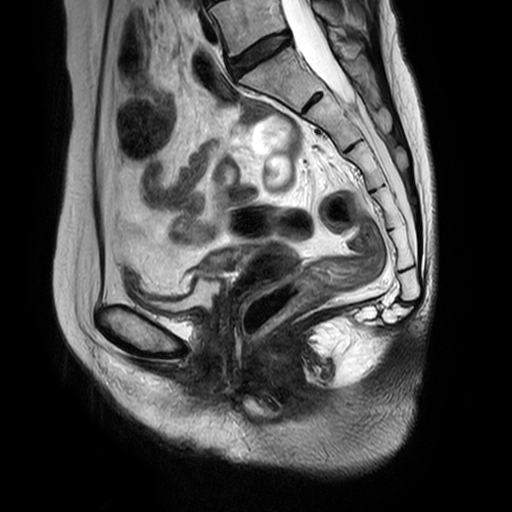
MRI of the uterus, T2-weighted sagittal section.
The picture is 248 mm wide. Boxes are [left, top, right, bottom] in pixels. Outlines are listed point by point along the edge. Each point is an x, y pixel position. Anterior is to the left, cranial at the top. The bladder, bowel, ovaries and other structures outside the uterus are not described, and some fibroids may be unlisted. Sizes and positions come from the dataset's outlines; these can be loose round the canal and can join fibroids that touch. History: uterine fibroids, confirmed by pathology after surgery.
The slice passes through the lateral part of the uterus, away from the endometrium.
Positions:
- Whole uterus: outline 268,242 285,243 297,251 299,263 275,278 255,275 247,268 221,273 205,273 198,269 199,260 212,249